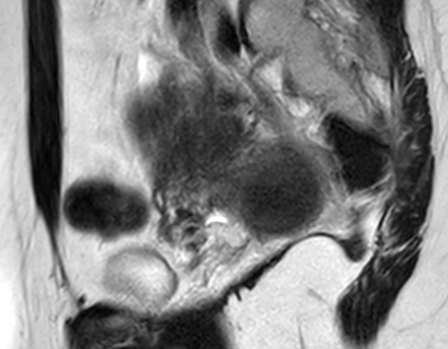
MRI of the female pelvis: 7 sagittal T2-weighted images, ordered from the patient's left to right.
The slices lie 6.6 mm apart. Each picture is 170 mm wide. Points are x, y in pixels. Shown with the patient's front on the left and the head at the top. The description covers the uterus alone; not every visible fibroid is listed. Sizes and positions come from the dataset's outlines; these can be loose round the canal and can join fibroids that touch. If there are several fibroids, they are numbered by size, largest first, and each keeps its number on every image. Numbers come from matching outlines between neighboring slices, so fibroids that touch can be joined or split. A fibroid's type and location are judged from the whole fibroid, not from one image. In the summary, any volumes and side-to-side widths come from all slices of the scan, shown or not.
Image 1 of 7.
Level: through the left lateral part of the uterus. One myoma is recorded on this image. Myoma 1: 32 x 26 mm, in the posterior body. Points: myometrium (194, 134), myoma 1 (279, 200).
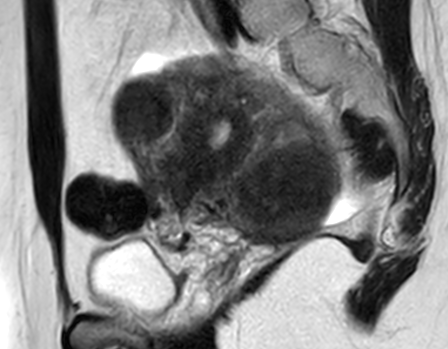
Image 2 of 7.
Level: through the endometrial canal. At least two myomas are seen. Myoma 1: 39 x 30 mm, intramural/subserosal, in the posterior uterine body. Myoma 2: 25 x 23 mm, intramural, in the anterior uterine body, T2 hypointense to the myometrium. Points: myometrium (264, 111), endometrial canal (222, 131), myoma 1 (295, 181), myoma 2 (143, 111).
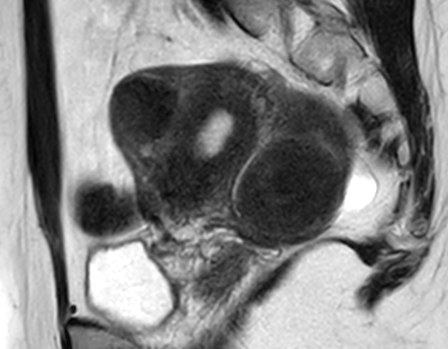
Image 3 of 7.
Level: through the endometrial canal. This slice shows at least three myomas. Myoma 1: 42 x 36 mm, intramural/subserosal, in the posterior uterine body. Myoma 2: 26 x 25 mm, intramural, in the anterior body, T2 hypointense to the myometrium. Myoma 3: 10 x 6 mm, intramural. Points: myometrium (170, 175), endometrial canal (217, 127), myoma 1 (288, 183), myoma 2 (145, 106), myoma 3 (339, 135).
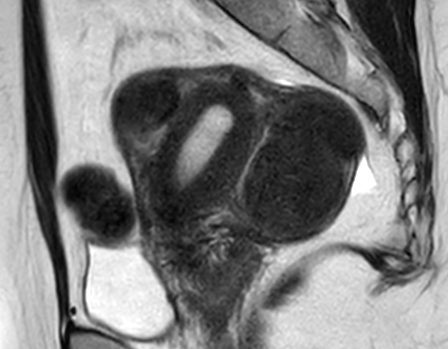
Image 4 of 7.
The slice passes through the endometrial canal. At least three myomas are seen. Myoma 1: 58 x 40 mm, intramural/subserosal, in the posterior uterine body. Myoma 2: 27 x 21 mm, intramural, in the anterior body, T2 hypointense to the myometrium. Myoma 4: 8 x 7 mm, intramural, at the fundus. Myoma 1 lies mostly within the myometrium and has a subserosal part. Points: myometrium (152, 158), endometrial canal (198, 148), myoma 1 (299, 182), myoma 2 (145, 105), myoma 4 (237, 81).
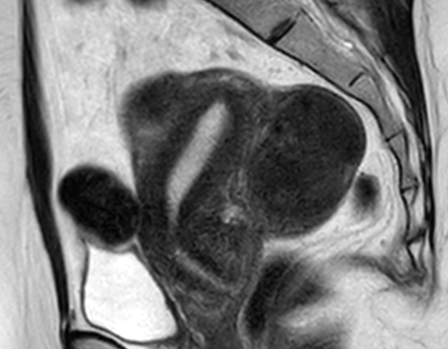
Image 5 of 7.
The plane lies along the endocervical canal and up the endometrial canal. At least two myomas are seen. Myoma 1: 50 x 44 mm, intramural/subserosal, in the posterior body. Myoma 2: 22 x 15 mm, intramural, in the anterior uterine body, T2 hypointense to the myometrium. The distance from myoma 1 to the endometrium is 12 mm. Points: myometrium (156, 148), endometrial canal (212, 126), myoma 1 (311, 143), myoma 2 (154, 102).
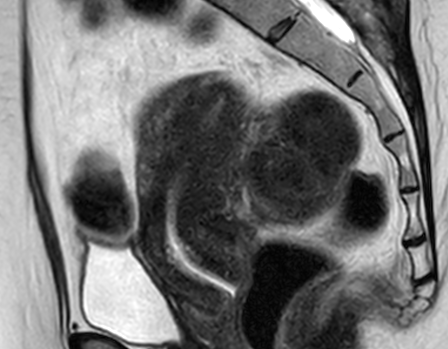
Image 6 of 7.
The plane lies through the endometrial and endocervical canals. One myoma is recorded on this image. Myoma 1: 53 x 40 mm, intramural/subserosal, in the posterior body. The distance from myoma 1 to the endometrium is 16 mm. A 2 mm nabothian cyst is seen. Points: myometrium (213, 162), endocervical canal (187, 262), endometrial canal (210, 118), myoma 1 (309, 143), nabothian cyst (168, 250).
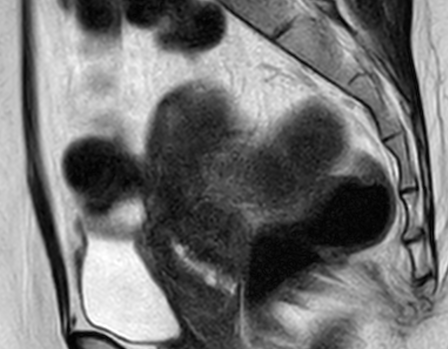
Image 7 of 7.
The slice passes through the endocervical canal, with the endometrium out of plane. At least one myoma is seen. Myoma 1: 43 x 28 mm, intramural/subserosal, in the posterior uterine body. At least three nabothian cysts are seen, the largest 6 mm. Points: myometrium (194, 152), endocervical canal (192, 264), myoma 1 (310, 140), nabothian cyst (209, 281), nabothian cyst (179, 248), nabothian cyst (232, 290).
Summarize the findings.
- The uterus measures 98 x 88 mm on its largest sagittal section.
- Four myomas are numbered.
- Myoma 1, the largest (image 4): 58 x 40 mm, intramural/subserosal, in the posterior uterine body.
- Myoma 2 (image 3): 26 x 25 mm, intramural, in the anterior uterine body, T2 hypointense to the myometrium.
- Myoma 3 (image 3): 10 x 6 mm, intramural.
- Nabothian cysts measure up to 6 mm.